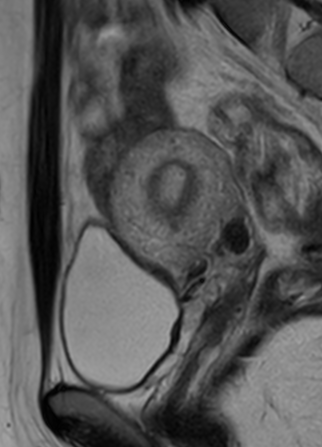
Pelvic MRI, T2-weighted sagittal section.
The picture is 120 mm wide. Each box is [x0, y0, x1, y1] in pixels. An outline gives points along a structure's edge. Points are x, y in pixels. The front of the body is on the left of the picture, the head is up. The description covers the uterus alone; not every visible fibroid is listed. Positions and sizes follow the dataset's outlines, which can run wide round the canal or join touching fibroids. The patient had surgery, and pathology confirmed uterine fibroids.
The slice passes through the body of the uterus and its endometrium. There is a 1.4 x 1.1 cm subserosal fibroid off the posterior isthmus. It is mostly exophytic. It is T2 hypointense to the myometrium.
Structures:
- Uterus with any fibroids: box [109, 129, 247, 268]
- Endometrial canal: box [160, 164, 184, 207]
- Fibroid: box [220, 217, 247, 254]